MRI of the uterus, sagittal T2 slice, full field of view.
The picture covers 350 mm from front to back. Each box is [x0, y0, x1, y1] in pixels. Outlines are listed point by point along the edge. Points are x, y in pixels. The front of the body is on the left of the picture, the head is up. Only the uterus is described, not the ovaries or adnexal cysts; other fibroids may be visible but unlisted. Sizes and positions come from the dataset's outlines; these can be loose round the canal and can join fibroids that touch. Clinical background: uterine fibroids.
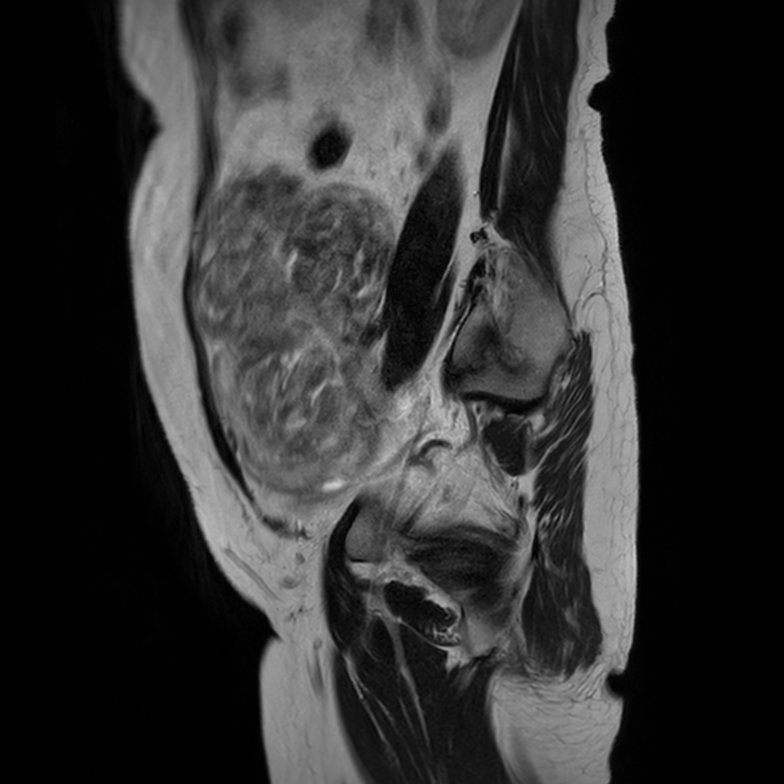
The plane lies through fibroid tissue at the edge of the uterus. There is a 15.0 x 9.7 cm fibroid.